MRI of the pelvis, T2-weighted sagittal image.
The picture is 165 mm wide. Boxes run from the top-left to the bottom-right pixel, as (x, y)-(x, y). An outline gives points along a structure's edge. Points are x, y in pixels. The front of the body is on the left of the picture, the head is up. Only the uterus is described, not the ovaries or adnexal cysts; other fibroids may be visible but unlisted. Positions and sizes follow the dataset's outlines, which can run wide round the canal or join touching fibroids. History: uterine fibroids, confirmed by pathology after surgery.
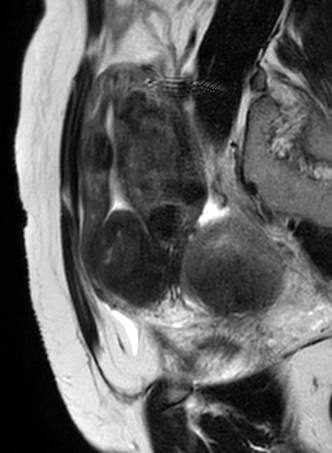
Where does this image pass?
The plane lies through the endometrial canal.
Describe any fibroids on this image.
At least five fibroids are seen. Fibroid 1 at (128, 260): 4.9 x 3.6 cm, transmural (submucosal/subserosal). Fibroid 2 at (96, 150): 2.1 x 1.8 cm, transmural (submucosal/subserosal). Fibroid 3 at (167, 220): 1.9 x 1.8 cm, in the posterior uterine body. Fibroid 4 at (132, 109): 2.1 x 1.2 cm, at the posterior fundus. Fibroid 5 at (193, 189): 1.2 x 1.1 cm, intramural, reaching the serosa. All are hypointense to the myometrium on T2. Fibroid 1 takes up nearly the full thickness of the myometrium, from endometrium to serosa.
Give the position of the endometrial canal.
Outline (110, 103) (112, 107) (114, 141) (117, 155) (117, 175) (125, 187) (126, 202) (142, 218) (148, 231) (132, 212) (125, 209) (113, 209) (109, 213) (106, 222) (103, 224) (111, 203) (110, 166) (114, 158) (112, 140) (104, 125) (105, 115).